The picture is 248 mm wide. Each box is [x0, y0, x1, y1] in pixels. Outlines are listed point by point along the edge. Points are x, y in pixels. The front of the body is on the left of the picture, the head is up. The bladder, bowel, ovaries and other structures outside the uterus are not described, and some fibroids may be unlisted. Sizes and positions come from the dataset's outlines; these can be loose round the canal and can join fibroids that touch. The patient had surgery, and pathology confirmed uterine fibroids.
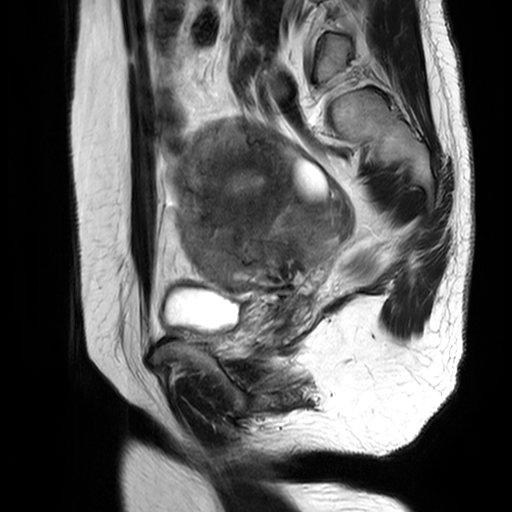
MRI of the female pelvis, sagittal T2 slice.
This image runs through the body of the uterus and its endometrium.
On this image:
- Uterus with any fibroids: box [174, 116, 355, 291]
- Endometrium: box [225, 171, 266, 195]